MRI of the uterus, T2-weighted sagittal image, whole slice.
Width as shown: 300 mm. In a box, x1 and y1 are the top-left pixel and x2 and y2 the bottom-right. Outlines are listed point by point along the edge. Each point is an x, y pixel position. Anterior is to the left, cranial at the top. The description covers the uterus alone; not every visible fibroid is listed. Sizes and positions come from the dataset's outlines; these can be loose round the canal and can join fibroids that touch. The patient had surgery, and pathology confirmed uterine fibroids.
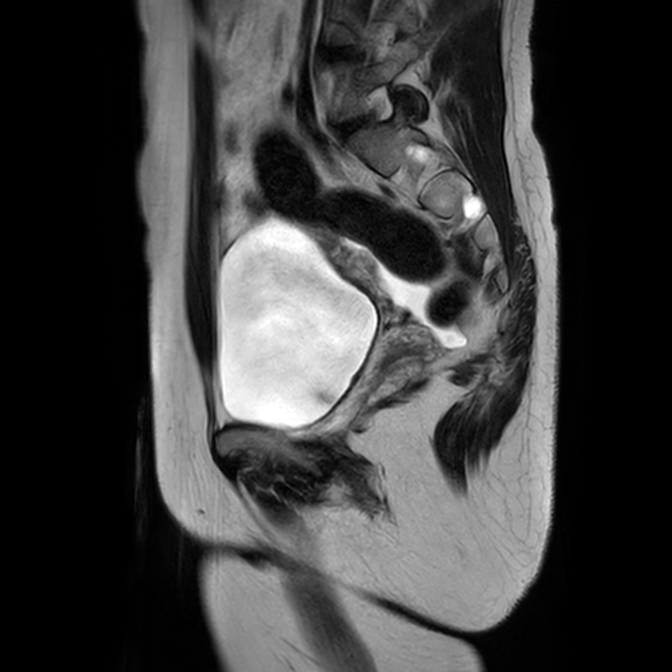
This image runs through the lateral part of the uterus.
The uterus with any fibroids lies at outline 347,250 361,250 374,260 379,269 379,276 390,294 388,299 383,302 376,298 342,266 340,254.